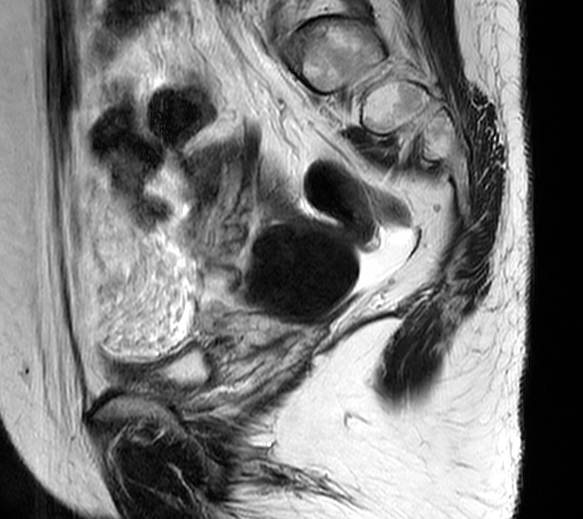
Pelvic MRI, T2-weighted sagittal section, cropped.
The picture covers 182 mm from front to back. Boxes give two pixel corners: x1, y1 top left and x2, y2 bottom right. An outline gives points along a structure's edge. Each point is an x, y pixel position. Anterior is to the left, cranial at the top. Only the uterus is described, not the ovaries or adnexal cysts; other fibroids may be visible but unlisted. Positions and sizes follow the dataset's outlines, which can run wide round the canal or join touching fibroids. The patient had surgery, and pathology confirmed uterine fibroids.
Level: through fibroid tissue at the edge of the uterus. A leiomyoma measures 37 x 33 mm. It is hypointense to the myometrium on T2.
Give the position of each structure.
The leiomyoma lies at outline 286,222 333,231 353,243 358,275 323,317 272,314 249,299 245,290 251,245 268,228.